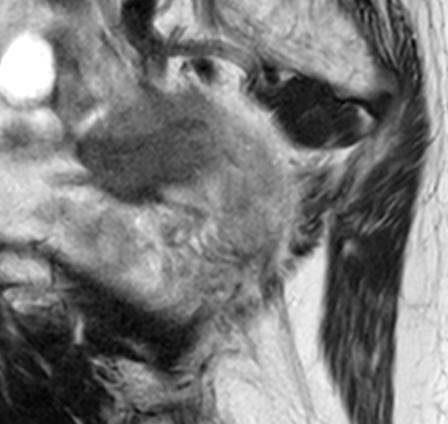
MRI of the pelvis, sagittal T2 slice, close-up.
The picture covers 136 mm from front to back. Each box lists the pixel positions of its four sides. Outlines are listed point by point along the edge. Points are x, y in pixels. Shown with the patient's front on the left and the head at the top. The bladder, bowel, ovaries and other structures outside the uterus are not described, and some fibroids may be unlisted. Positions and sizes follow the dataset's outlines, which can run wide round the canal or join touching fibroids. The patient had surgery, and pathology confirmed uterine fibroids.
The slice passes through the lateral part of the uterus, away from the endometrium.
[{"name": "uterus", "at": "outline (158, 95) (199, 95) (227, 111) (230, 137) (225, 153) (201, 176) (166, 186) (150, 201) (116, 199) (80, 162) (77, 134) (83, 136) (131, 103)"}]